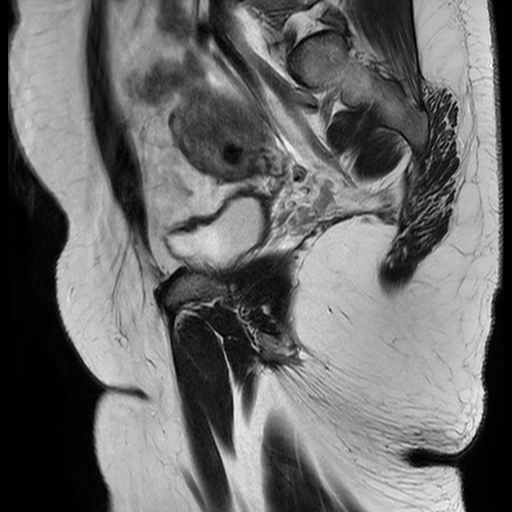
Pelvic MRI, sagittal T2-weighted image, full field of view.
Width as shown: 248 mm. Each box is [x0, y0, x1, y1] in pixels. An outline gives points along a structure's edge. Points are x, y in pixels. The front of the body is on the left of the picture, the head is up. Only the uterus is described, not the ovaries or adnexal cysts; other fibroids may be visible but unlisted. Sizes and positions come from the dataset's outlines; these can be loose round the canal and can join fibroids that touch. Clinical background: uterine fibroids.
The slice passes through the lateral part of the uterus, away from the endometrium. An intramural fibroid measures 11 x 10 mm. It is hypointense to the myometrium on T2.
The uterus is seen at outline 199,93 235,98 251,109 264,130 256,170 226,179 192,166 170,131 170,118 182,101.
Fibroid: box [222, 143, 241, 163].